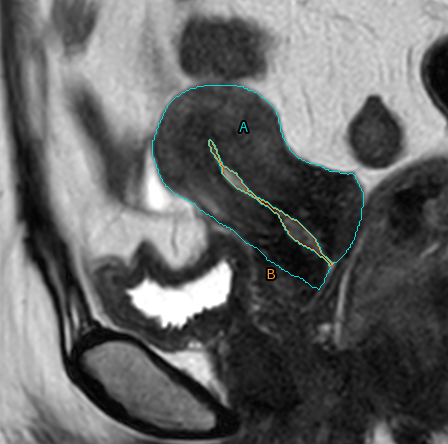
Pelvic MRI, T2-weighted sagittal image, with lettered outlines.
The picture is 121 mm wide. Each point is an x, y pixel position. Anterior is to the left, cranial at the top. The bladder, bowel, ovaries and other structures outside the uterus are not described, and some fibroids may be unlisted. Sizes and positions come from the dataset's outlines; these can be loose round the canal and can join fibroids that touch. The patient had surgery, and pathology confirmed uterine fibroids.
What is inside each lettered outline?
A: myometrium and cervical stroma
B: endometrial and endocervical canal
The plane lies through the endometrial and endocervical canals. The uterus is 6.5 x 4.4 cm on this image.